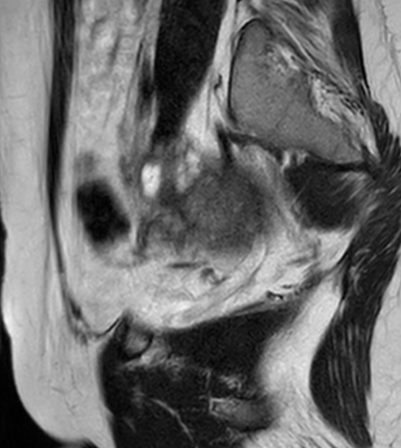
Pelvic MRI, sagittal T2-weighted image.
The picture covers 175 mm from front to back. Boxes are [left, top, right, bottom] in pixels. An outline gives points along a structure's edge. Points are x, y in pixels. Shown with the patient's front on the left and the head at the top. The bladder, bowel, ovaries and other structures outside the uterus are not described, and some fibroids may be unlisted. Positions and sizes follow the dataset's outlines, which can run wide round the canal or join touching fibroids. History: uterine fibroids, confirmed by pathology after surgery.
This image runs through the lateral part of the uterus.
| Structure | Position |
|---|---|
| whole uterus | outline 218,173 237,176 255,196 258,220 254,229 222,235 194,225 182,216 181,205 187,188 198,177 |